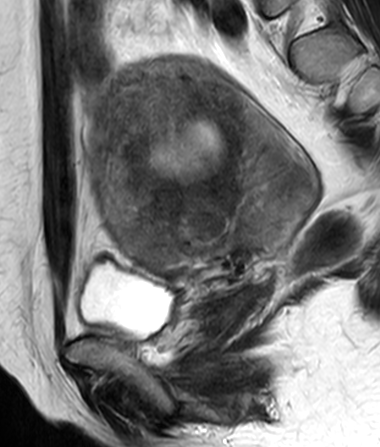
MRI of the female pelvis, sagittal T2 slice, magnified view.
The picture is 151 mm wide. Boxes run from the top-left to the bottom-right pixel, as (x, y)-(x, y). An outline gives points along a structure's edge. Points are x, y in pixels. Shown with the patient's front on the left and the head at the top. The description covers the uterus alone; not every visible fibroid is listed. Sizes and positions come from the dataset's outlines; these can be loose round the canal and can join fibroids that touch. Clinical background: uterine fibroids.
Findings: The plane lies through the endometrial canal. At least two fibroids are seen. Fibroid 1: 17 x 15 mm, T2 isointense to the myometrium. Fibroid 2: 16 x 13 mm. This slice cuts fibroid 1 off-center. Endometrial thickness is about 13 mm here.
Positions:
- Uterus: box (88, 54)-(323, 290)
- Endometrial canal: box (151, 121)-(224, 186)
- Fibroid 1: box (276, 164)-(310, 204)
- Fibroid 2: box (188, 208)-(226, 240)
Impression: Uterine fibroids; the largest on this image measures 17 x 15 mm.